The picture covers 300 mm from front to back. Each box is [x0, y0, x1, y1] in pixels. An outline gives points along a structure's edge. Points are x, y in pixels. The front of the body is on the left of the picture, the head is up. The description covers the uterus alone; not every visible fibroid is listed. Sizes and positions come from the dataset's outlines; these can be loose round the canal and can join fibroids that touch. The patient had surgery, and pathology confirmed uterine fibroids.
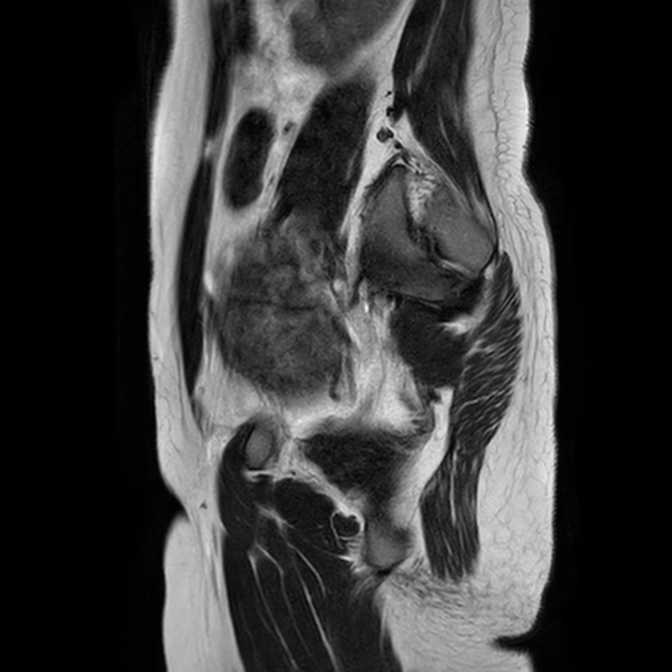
MRI of the female pelvis, T2-weighted sagittal image.
Level: through the lateral part of the uterus, away from the endometrium.
The uterus with any fibroids is seen at outline 259,234 282,237 306,255 342,323 343,345 334,373 322,387 302,395 260,386 232,368 212,325 213,279 221,259 241,240.